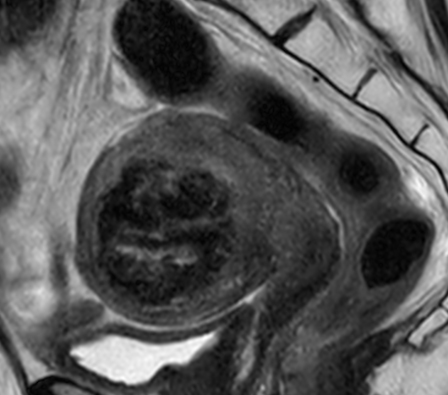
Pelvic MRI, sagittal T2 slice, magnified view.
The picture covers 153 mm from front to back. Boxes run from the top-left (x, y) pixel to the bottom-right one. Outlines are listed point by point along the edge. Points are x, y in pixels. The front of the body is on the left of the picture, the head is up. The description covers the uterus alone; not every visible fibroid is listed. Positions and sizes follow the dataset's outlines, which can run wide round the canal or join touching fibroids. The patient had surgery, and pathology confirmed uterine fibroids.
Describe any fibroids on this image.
There is a 5.2 x 4.7 cm myoma. On T2 it is hypointense relative to the myometrium.
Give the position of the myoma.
Box (97, 162) to (228, 306).
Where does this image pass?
The slice passes through the lateral part of the uterus, away from the endometrium.